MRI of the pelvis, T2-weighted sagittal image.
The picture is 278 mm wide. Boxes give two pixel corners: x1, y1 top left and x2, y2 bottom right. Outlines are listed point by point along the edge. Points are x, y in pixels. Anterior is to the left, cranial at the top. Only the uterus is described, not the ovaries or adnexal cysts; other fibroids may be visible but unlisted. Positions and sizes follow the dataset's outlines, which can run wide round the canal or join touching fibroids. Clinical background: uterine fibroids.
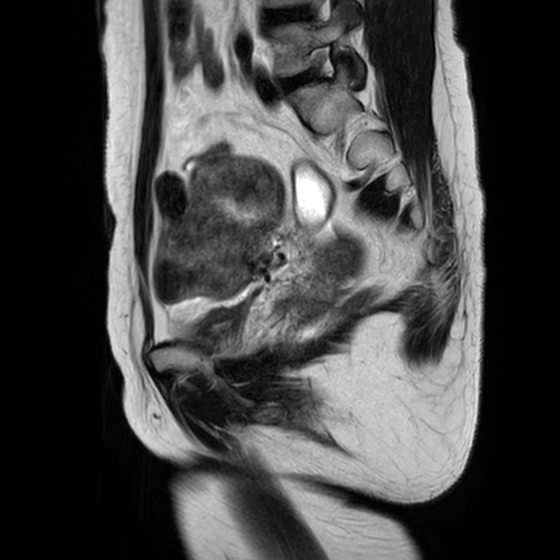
The slice passes through the lateral part of the uterus, away from the endometrium. At least four myomas are seen. Myoma 1: 34 x 24 mm, intramural, T2 isointense to the myometrium. Myoma 2: 26 x 20 mm. Myoma 3: 26 x 16 mm, T2 hypointense to the myometrium. Myoma 4: 23 x 14 mm, intramural/subserosal, T2 hypointense to the myometrium.
The whole uterus (part 1) is seen at outline 233,156 260,158 283,181 285,207 280,222 262,242 257,271 233,297 194,296 163,303 155,290 154,263 166,219 158,205 155,179 168,170 176,171 187,188 195,164.
Whole uterus (part 2): outline 339,232 355,234 365,247 365,265 359,276 349,277 338,288 328,309 319,315 301,317 290,307 277,309 278,302 297,291 311,276 313,254 319,245.
Myoma 1 is seen at outline 233,166 259,167 268,176 274,189 274,202 269,209 262,213 247,212 213,197 209,189 211,178.
Myoma 2 lies at outline 339,239 352,240 362,251 362,262 359,268 350,276 342,279 330,279 315,267 313,254 316,249.
Myoma 3: outline 168,170 176,171 182,176 188,198 188,208 178,220 167,219 162,215 156,197 155,179.
Myoma 4: outline 165,259 174,262 179,274 177,298 172,304 163,303 158,299 154,285 154,270.